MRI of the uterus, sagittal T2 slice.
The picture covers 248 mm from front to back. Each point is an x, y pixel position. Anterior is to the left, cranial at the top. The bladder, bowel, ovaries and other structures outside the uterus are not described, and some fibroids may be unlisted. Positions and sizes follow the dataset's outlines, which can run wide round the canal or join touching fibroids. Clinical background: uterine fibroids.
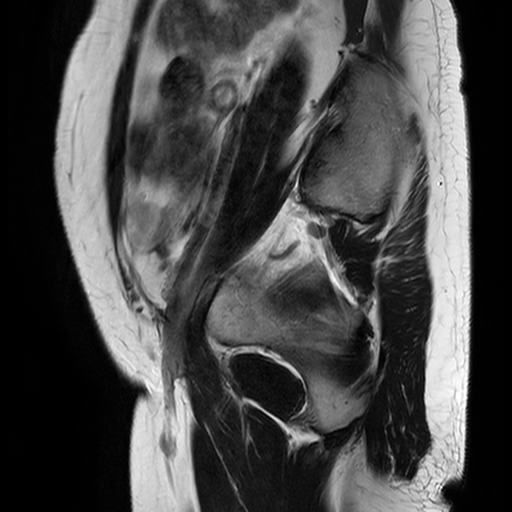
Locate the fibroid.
(184, 149).
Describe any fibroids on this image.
There is a 31 x 22 mm fibroid. This slice cuts it off-center. It is T2 hypointense to the myometrium.
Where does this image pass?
This image runs through a fibroid, away from the endometrium.